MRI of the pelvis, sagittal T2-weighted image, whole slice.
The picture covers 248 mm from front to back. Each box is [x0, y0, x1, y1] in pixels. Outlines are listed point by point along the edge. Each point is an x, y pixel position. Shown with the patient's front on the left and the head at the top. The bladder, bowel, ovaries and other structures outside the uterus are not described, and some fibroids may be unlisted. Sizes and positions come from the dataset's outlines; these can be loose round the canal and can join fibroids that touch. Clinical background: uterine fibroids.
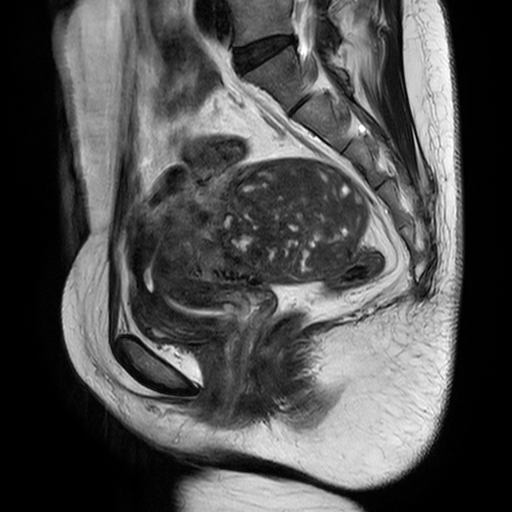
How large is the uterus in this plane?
Size of the uterus in this plane: 124 x 82 mm, leiomyomas included.
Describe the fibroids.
A subserosal leiomyoma measures 71 x 60 mm. More than half of it projects beyond the myometrium. It has heterogeneous T2 signal.
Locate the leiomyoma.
Box [224, 160, 366, 278].
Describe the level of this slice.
The slice passes along the endocervical canal and up the endometrial canal.